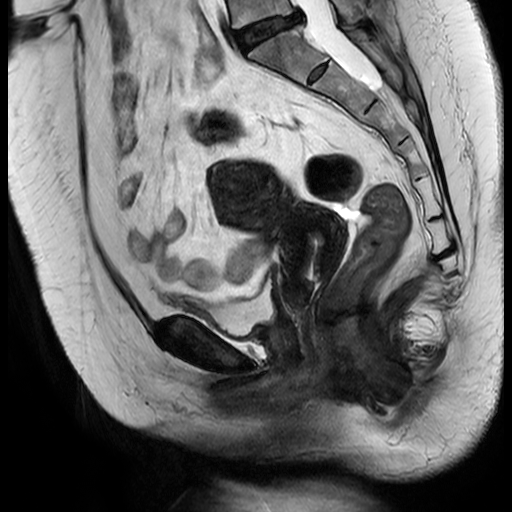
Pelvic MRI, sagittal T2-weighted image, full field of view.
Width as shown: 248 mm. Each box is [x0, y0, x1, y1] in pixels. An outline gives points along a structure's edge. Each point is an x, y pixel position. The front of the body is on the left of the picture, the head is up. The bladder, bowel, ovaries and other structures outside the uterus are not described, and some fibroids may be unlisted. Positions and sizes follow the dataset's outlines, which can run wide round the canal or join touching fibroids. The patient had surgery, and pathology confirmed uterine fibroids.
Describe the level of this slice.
The slice passes through the endocervical canal, with the endometrium out of plane.
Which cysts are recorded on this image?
There are nabothian cysts, up to 4 mm.
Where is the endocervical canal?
Box [301, 232, 322, 289].